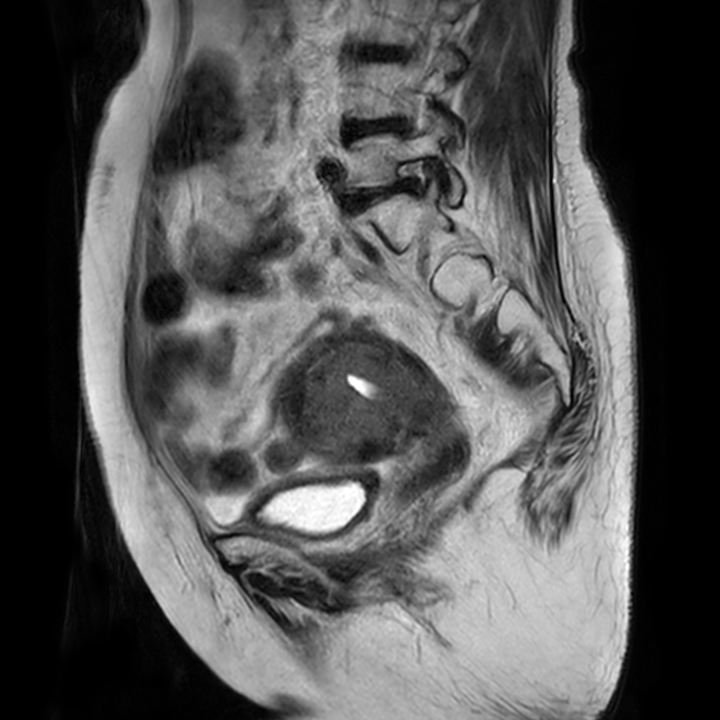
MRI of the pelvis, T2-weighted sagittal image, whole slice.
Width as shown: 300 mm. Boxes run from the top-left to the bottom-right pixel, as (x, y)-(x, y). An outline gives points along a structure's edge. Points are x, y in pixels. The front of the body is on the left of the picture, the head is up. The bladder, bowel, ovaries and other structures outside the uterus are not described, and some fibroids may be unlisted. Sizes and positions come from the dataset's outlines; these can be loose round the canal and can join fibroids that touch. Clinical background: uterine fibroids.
The slice passes through the uterine canal.
On this image:
- Uterus with any fibroids: outline (354, 331) (402, 341) (443, 380) (467, 441) (467, 462) (457, 477) (420, 483) (418, 470) (428, 459) (420, 445) (371, 462) (327, 464) (308, 455) (291, 436) (275, 381) (314, 342)
- Uterine canal: box (347, 375)-(377, 398)